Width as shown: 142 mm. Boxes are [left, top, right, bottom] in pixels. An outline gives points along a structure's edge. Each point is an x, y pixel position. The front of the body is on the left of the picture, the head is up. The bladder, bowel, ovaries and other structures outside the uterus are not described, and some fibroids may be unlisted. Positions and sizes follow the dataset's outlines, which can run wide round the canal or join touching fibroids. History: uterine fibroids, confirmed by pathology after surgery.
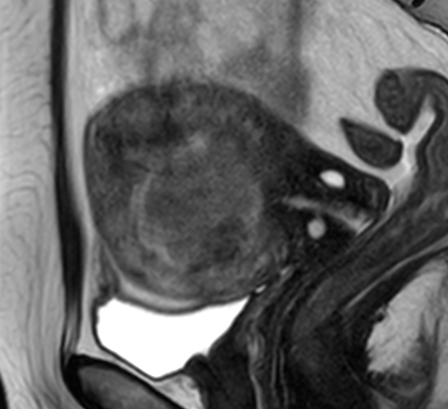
MRI of the female pelvis, sagittal T2-weighted image.
The slice passes through the endocervical canal, with the endometrium out of plane. A fibroid measures 4.1 x 3.7 cm. At least two nabothian cysts are seen, the largest 8 mm.